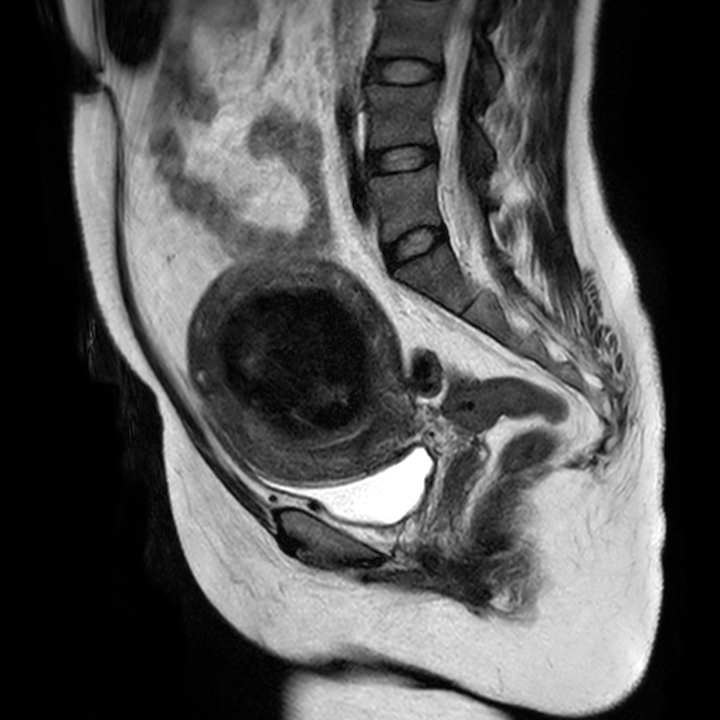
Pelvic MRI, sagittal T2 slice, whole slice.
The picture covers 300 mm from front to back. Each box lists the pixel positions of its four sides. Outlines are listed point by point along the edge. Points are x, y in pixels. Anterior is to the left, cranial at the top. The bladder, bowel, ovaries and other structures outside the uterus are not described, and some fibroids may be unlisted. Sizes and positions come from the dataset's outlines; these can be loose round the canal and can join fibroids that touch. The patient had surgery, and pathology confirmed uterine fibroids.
Findings: Level: through the body of the uterus and its endometrium. There is a 73 x 64 mm myoma in the posterior uterine body. It is hypointense to the myometrium on T2.
Impression: Uterine myoma, 73 x 64 mm in this plane.